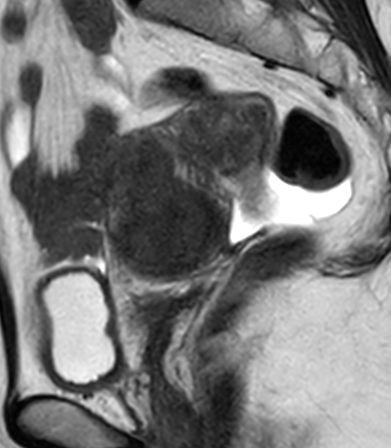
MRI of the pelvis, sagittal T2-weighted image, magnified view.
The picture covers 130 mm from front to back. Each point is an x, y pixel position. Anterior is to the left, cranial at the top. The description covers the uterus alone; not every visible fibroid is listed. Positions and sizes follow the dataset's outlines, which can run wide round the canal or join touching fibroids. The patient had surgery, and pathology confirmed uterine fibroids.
The slice passes through the lateral part of the uterus, away from the endometrium. A myoma measures 5.0 x 3.8 cm. On T2 it is hypointense relative to the myometrium.
The myometrium lies at (209, 140).
The myoma lies at (161, 226).